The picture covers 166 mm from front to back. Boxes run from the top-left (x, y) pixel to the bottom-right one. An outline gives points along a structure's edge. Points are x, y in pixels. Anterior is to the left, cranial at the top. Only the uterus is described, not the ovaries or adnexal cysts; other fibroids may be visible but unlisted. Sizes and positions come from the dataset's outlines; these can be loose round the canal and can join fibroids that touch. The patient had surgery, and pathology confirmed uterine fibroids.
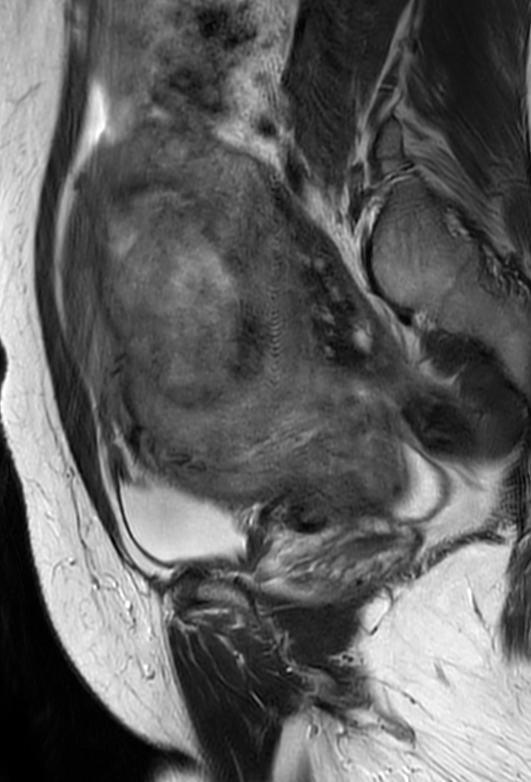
MRI of the uterus, sagittal T2-weighted image.
The slice passes through the lateral part of the uterus. There is a 7.4 x 5.0 cm intramural leiomyoma. It is T2 isointense to the myometrium.